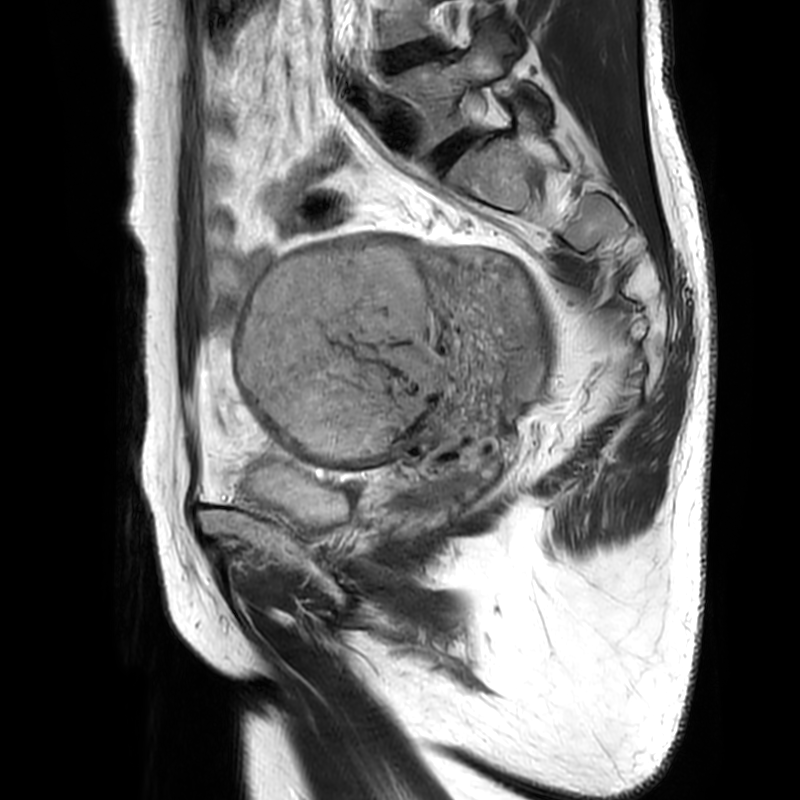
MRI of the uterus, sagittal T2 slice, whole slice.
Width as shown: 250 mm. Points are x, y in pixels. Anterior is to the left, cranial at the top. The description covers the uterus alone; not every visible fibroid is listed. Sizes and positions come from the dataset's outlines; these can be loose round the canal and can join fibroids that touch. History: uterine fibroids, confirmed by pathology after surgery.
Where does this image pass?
The slice passes through the lateral part of the uterus, away from the endometrium.
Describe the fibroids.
An intramural/subserosal myoma measures 7.0 x 6.7 cm. It bulges the serosal contour.
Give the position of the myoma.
(344, 351).